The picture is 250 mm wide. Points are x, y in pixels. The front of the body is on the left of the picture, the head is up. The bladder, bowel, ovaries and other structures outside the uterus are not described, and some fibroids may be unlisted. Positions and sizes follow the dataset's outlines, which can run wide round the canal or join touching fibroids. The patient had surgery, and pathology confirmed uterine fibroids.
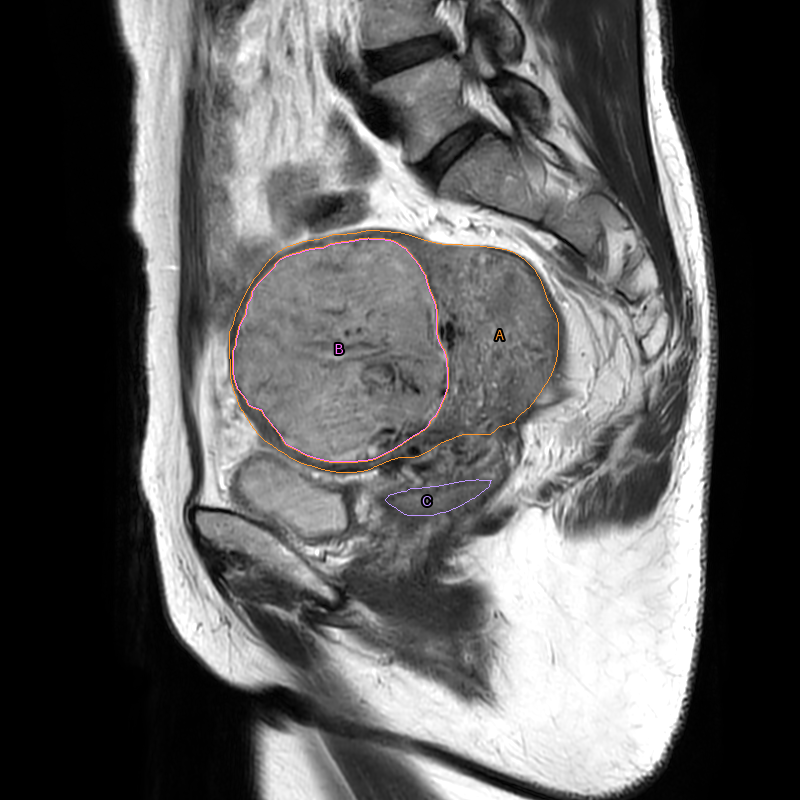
MRI of the pelvis, T2-weighted sagittal section, with some structures outlined and lettered.
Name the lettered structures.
A: myometrium
B: myoma
C: myometrium
The slice passes through the lateral part of the uterus. A 7.2 x 6.8 cm intramural/subserosal myoma is seen. It bulges the serosal contour.